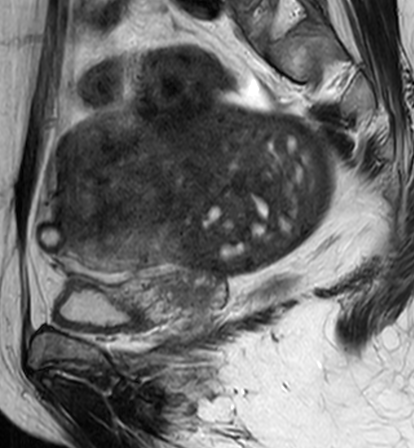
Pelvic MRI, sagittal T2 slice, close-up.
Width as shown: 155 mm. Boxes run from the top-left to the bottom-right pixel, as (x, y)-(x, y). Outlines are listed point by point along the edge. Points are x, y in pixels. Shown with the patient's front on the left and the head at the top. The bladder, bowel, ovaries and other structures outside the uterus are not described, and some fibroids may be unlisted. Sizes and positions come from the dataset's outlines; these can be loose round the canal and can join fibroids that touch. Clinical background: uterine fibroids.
Level: through the lateral part of the uterus, away from the endometrium. At least two fibroids are seen. Fibroid 1: 7.2 x 5.0 cm, heterogeneous T2 signal. Fibroid 2: 2.8 x 2.0 cm.
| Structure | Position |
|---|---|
| uterus | outline (162, 71) (195, 73) (228, 106) (297, 127) (330, 155) (334, 189) (322, 215) (277, 259) (235, 273) (177, 261) (104, 273) (69, 247) (56, 212) (61, 137) |
| fibroid 1 | outline (266, 128) (308, 133) (330, 155) (334, 189) (316, 224) (294, 247) (257, 269) (211, 272) (169, 257) (166, 242) (184, 163) (234, 135) |
| fibroid 2 | outline (162, 71) (195, 73) (211, 93) (210, 105) (195, 115) (175, 123) (149, 119) (140, 109) (140, 91) (149, 76) |